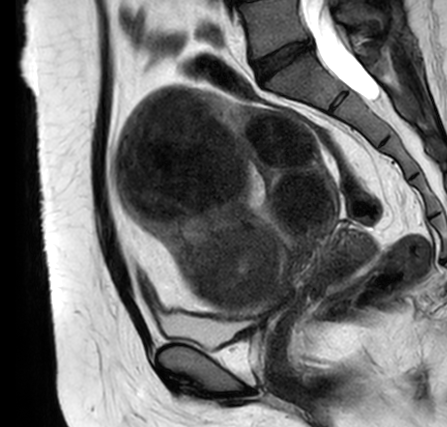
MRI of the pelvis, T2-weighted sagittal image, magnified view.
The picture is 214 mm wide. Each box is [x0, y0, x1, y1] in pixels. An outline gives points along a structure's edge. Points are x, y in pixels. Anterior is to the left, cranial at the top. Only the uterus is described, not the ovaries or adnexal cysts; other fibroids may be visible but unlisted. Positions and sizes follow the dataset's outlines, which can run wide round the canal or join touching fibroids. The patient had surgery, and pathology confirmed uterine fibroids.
Level: through the endometrial canal. Four leiomyomas are recorded on this image. Leiomyoma 1: 6.5 x 6.5 cm, transmural (submucosal/subserosal), in the fundus. Leiomyoma 2: 4.6 x 3.9 cm, transmural (submucosal/subserosal), low in the anterior body, near the isthmus. Leiomyoma 3: 3.2 x 3.0 cm, in the posterior body. Leiomyoma 4: 3.6 x 2.5 cm, intramural/subserosal, at the posterior fundus. All are T2 hypointense to the myometrium. Leiomyoma 1 spans the myometrium from the endometrium to the serosa.
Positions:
- Uterus: box [115, 84, 339, 311]
- Endometrium: outline 249,159 255,164 261,181 265,186 266,207 285,239 277,228 261,214 254,212 249,204 248,199 250,196 252,182 252,172
- Leiomyoma 1: box [116, 89, 245, 220]
- Leiomyoma 2: box [190, 224, 279, 304]
- Leiomyoma 3: box [272, 173, 333, 234]
- Leiomyoma 4: box [244, 115, 313, 166]